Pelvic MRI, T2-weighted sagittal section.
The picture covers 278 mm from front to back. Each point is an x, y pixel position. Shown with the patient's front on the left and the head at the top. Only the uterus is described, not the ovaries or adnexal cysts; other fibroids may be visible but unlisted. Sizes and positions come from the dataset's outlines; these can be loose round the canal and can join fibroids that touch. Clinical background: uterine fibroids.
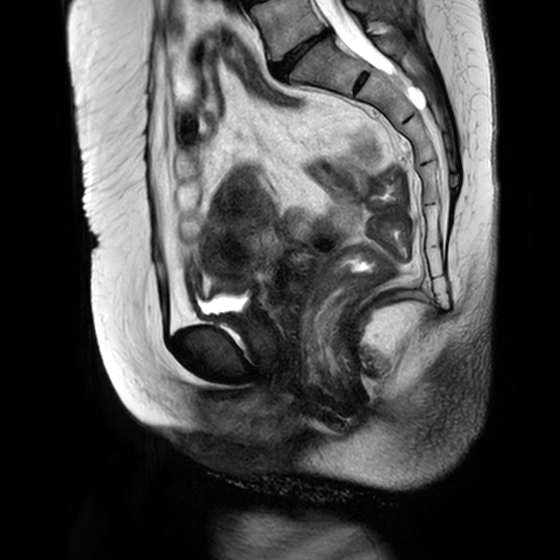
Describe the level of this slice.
The slice passes through the lateral part of the uterus, away from the endometrium.
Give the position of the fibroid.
(224, 257).
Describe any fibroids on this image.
An intramural/subserosal fibroid at (224, 257) measures 2.5 x 2.1 cm. It bulges the serosal contour. It is T2 hypointense to the myometrium.